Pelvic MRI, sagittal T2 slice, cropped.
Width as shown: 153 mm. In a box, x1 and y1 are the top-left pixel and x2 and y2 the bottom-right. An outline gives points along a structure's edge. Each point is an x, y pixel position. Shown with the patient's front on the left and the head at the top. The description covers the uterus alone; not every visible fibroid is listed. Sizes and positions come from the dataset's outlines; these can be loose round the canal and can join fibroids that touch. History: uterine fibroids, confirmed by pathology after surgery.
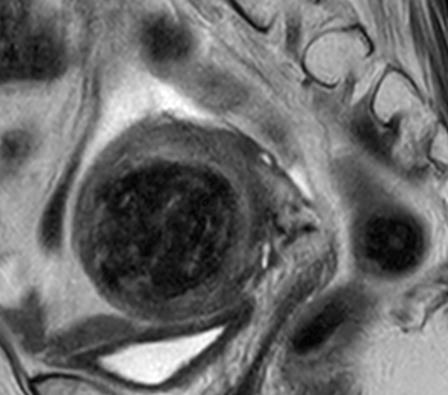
Level: through the lateral part of the uterus. There is a 54 x 48 mm myoma. It is hypointense to the myometrium on T2.